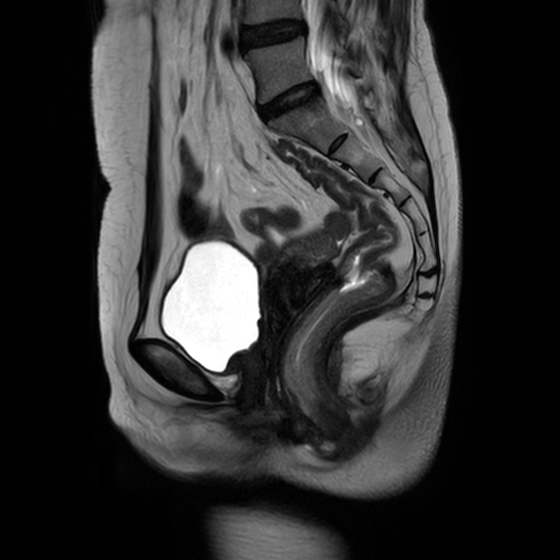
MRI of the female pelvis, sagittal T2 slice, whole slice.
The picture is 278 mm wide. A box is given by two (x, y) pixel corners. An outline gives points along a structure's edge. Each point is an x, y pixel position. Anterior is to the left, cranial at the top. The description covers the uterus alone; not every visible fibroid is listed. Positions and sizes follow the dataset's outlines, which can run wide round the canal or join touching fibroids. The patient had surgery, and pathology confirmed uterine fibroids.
The slice passes through the endocervical canal, with the endometrium out of plane.
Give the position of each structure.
The uterus occupies box (268, 228)-(337, 327).
The endocervical canal is seen at outline (284, 289) (287, 291) (287, 297) (289, 303) (293, 308) (294, 312) (290, 312) (288, 307) (286, 305) (283, 296).